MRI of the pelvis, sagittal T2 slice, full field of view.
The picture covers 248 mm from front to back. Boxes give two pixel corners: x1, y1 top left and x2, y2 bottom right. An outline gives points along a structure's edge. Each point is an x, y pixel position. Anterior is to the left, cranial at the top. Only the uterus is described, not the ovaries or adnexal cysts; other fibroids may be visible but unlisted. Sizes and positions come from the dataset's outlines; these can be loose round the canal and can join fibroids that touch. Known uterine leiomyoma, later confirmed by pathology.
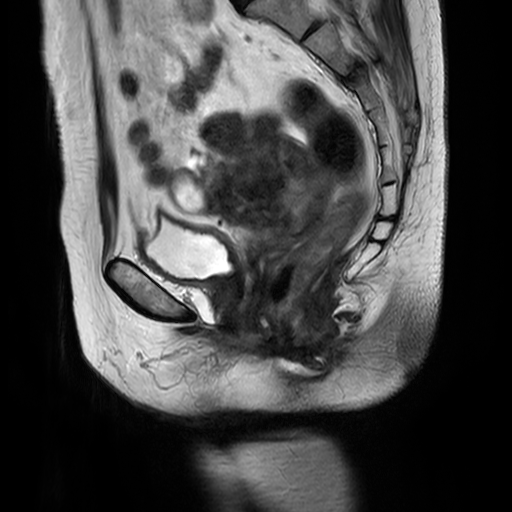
The slice passes through the lateral part of the uterus. A 63 x 49 mm myoma is seen.
[{"name": "whole uterus", "at": "outline 276,136 303,145 336,182 322,210 288,235 289,247 271,249 255,263 245,253 245,243 253,234 210,208 209,181 218,163 235,160"}, {"name": "myoma", "at": "outline 276,136 303,145 336,182 312,220 288,234 267,236 214,212 209,205 209,181 218,163 235,160"}]